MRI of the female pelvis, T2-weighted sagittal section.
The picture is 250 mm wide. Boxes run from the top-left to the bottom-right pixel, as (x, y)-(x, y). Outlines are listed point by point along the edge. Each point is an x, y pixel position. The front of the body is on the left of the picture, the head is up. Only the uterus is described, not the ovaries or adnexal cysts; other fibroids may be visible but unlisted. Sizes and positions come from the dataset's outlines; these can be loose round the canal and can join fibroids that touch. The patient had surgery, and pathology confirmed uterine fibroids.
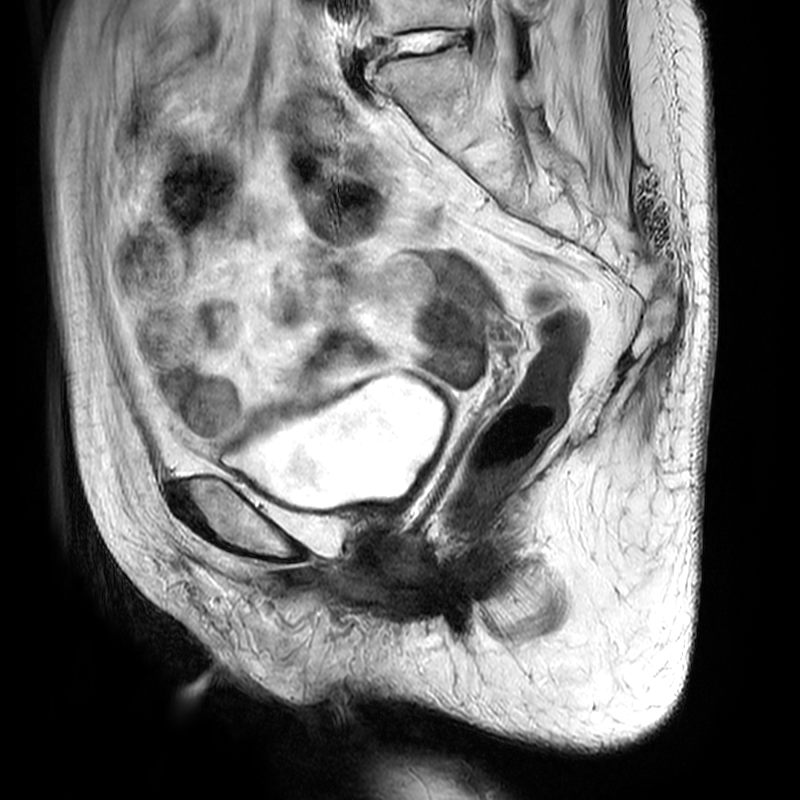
The plane lies through the lateral part of the uterus, away from the endometrium.
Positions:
- Uterus: box (433, 252)-(508, 327)